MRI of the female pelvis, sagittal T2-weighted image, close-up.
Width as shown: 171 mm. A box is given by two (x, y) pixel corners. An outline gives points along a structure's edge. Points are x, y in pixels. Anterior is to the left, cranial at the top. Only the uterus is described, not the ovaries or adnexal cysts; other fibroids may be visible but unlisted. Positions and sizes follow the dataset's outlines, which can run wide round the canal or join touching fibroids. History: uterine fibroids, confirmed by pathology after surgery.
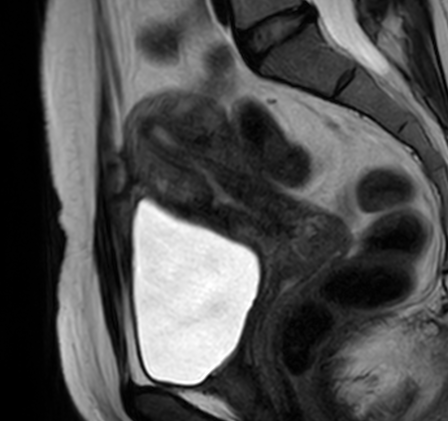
The plane lies through the body of the uterus and its endometrium. This slice shows at least three fibroids. Fibroid 1 at (321, 233): 2.1 x 1.4 cm, intramural/subserosal, T2 isointense to the myometrium. Fibroid 2 at (187, 194): 1.9 x 1.4 cm, in the anterior uterine body, T2 isointense to the myometrium. Fibroid 3 at (209, 129): 1.8 x 1.4 cm, intramural, in the posterior uterine body, T2 isointense to the myometrium. Fibroid 1 lies mostly within the myometrium and has a subserosal part.